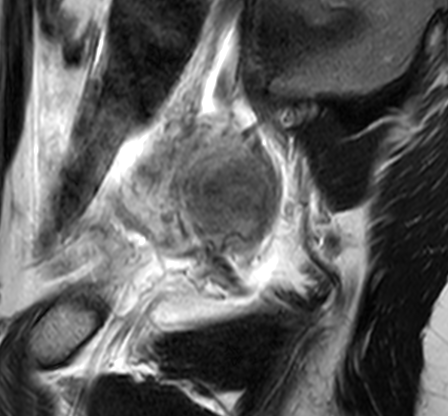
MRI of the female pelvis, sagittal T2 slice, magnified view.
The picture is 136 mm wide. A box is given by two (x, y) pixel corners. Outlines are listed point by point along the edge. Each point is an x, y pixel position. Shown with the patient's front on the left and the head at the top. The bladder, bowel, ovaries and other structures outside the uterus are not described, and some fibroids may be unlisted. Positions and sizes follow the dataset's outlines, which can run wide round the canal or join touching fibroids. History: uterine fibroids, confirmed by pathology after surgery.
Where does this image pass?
The slice passes through the lateral part of the uterus.
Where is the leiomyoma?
Box (205, 159)-(261, 213).
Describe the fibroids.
An intramural leiomyoma at (235, 186) measures 19 x 18 mm. It is larger on neighboring slices. It is hypointense to the myometrium on T2.